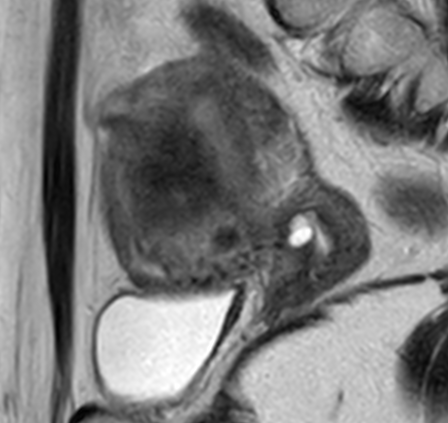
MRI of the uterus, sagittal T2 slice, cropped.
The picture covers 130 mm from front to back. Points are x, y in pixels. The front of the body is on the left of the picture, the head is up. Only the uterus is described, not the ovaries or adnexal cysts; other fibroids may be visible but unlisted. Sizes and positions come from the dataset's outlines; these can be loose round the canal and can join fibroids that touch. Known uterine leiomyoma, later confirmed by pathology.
This image runs through the body of the uterus and its endometrium. At least two myomas are seen. Myoma 1 at (175, 175): 31 x 28 mm, in the anterior uterine body. Myoma 2 at (225, 238): 11 x 8 mm, intramural, at the anterior isthmus. Both are hypointense to the myometrium on T2. An 8 mm nabothian cyst is seen.